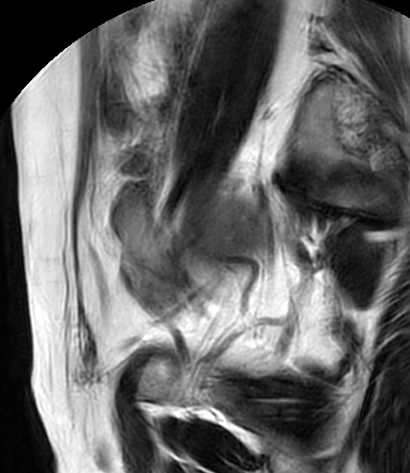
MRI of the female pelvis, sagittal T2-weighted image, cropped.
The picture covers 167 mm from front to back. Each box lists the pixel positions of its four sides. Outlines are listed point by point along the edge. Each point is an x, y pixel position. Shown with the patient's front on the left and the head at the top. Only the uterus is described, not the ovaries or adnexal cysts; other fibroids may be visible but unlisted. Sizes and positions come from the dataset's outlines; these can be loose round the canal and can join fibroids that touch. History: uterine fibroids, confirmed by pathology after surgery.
The plane lies through the lateral part of the uterus.
[{"name": "uterus", "at": "box left=121, top=195, right=277, bottom=318"}]